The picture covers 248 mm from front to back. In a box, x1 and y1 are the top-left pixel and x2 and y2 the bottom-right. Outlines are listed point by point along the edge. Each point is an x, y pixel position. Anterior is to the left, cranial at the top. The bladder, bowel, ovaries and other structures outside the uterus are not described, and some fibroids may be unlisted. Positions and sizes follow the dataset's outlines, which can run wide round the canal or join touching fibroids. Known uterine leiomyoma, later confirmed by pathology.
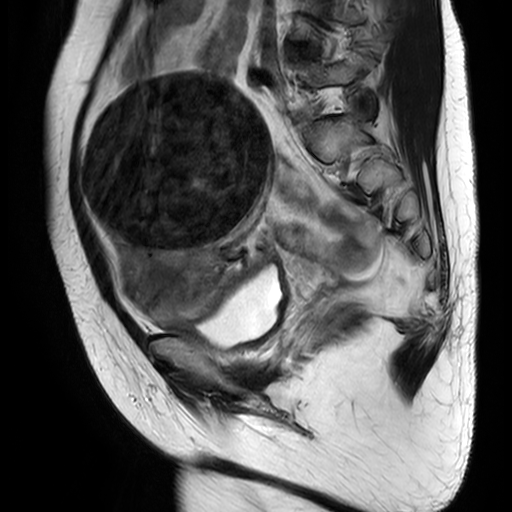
MRI of the pelvis, sagittal T2 slice, whole slice.
Findings: The slice passes through the lateral part of the uterus, away from the endometrium. A leiomyoma measures 96 x 87 mm. It is hypointense to the myometrium on T2.
Impression: Uterine leiomyoma, 96 x 87 mm in this plane.